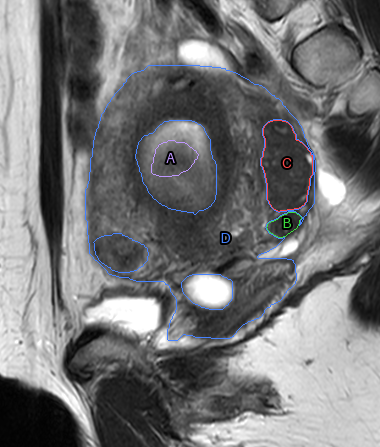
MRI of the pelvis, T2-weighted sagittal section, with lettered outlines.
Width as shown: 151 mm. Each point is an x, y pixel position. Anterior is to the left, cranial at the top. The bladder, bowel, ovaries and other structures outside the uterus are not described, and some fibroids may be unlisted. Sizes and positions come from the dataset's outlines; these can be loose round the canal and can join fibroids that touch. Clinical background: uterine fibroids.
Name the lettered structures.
A: fibroid 3
B: fibroid 4
C: fibroid 1
D: myometrium
The slice passes through the body of the uterus and its endometrium. Four fibroids are recorded on this image. Fibroid 1 at (287, 164): 37 x 20 mm, intramural, T2 hypointense to the myometrium. Fibroid 2 at (120, 253): 22 x 14 mm, intramural. Fibroid 3 at (171, 158): 20 x 15 mm, T2 isointense to the myometrium. Fibroid 4 at (286, 224): 15 x 9 mm, intramural/subserosal, T2 hypointense to the myometrium. There is a nabothian cyst of 21 mm.